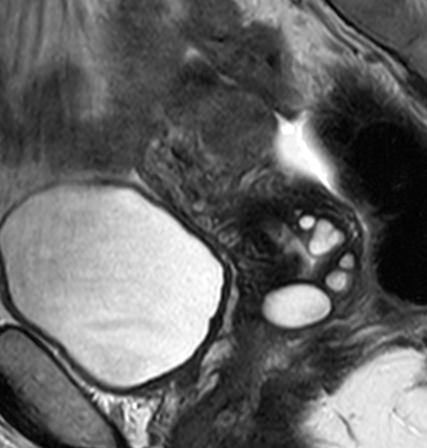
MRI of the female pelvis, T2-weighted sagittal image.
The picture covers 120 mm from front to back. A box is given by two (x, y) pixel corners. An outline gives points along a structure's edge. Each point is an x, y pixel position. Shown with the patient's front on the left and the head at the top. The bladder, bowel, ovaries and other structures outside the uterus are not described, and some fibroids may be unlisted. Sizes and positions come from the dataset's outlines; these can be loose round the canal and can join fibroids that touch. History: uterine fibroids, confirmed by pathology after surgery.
This image runs through the cervix and its canal but beside the endometrium. There is a 1.2 x 1.1 cm myoma. This slice cuts it off-center. On T2 it is hypointense relative to the myometrium. At least six nabothian cysts are seen, the largest 2.0 cm.
The uterus lies at box (136, 59)-(361, 350).
The endocervical canal is seen at outline (262, 223) (278, 223) (295, 235) (312, 236) (307, 245) (310, 255) (321, 257) (329, 252) (329, 257) (321, 266) (319, 273) (312, 276) (300, 276) (305, 260) (295, 250) (283, 248) (266, 231).
The myoma is seen at box (177, 59)-(214, 97).
Nabothian cyst 1 occupies box (262, 282)-(330, 326).
Nabothian cyst 2 is seen at box (308, 220)-(343, 256).
Nabothian cyst 3 is seen at box (326, 270)-(345, 290).
Nabothian cyst 4: box (339, 253)-(352, 268).
Nabothian cyst 5 lies at box (300, 215)-(314, 228).
Nabothian cyst 6: box (295, 208)-(300, 214).